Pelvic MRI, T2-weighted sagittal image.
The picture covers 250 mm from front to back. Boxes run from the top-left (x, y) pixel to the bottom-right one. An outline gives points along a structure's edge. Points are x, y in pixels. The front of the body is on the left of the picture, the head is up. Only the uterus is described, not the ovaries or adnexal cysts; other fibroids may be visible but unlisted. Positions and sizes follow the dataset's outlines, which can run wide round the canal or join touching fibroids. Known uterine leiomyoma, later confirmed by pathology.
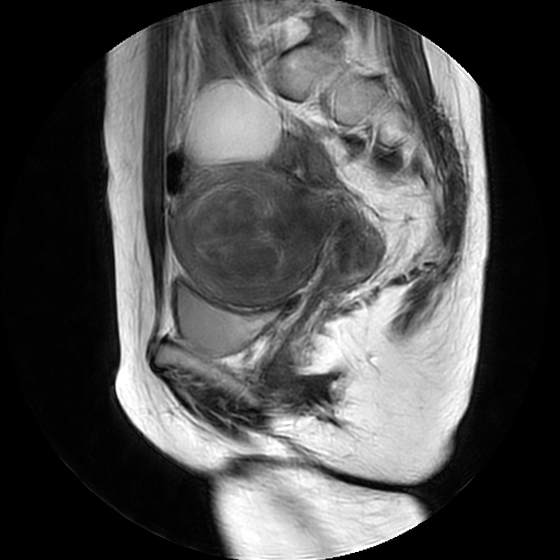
Level: through the lateral part of the uterus. There is a 4.9 x 4.0 cm fibroid. It is about isointense to the myometrium on T2.